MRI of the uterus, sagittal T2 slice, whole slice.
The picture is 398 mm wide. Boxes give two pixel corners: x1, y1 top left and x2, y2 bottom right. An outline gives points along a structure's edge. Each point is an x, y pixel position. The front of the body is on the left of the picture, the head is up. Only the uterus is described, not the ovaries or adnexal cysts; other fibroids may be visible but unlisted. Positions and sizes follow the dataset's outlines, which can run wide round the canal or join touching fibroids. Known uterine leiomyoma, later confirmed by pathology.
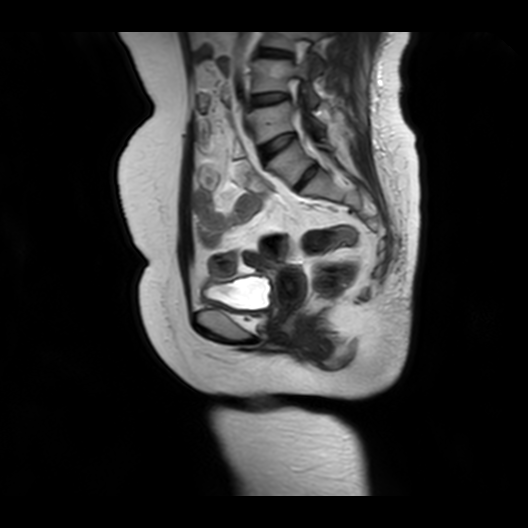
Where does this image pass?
The slice passes through the uterine canal.
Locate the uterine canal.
Box x1=286 y1=281 x2=293 y2=290.